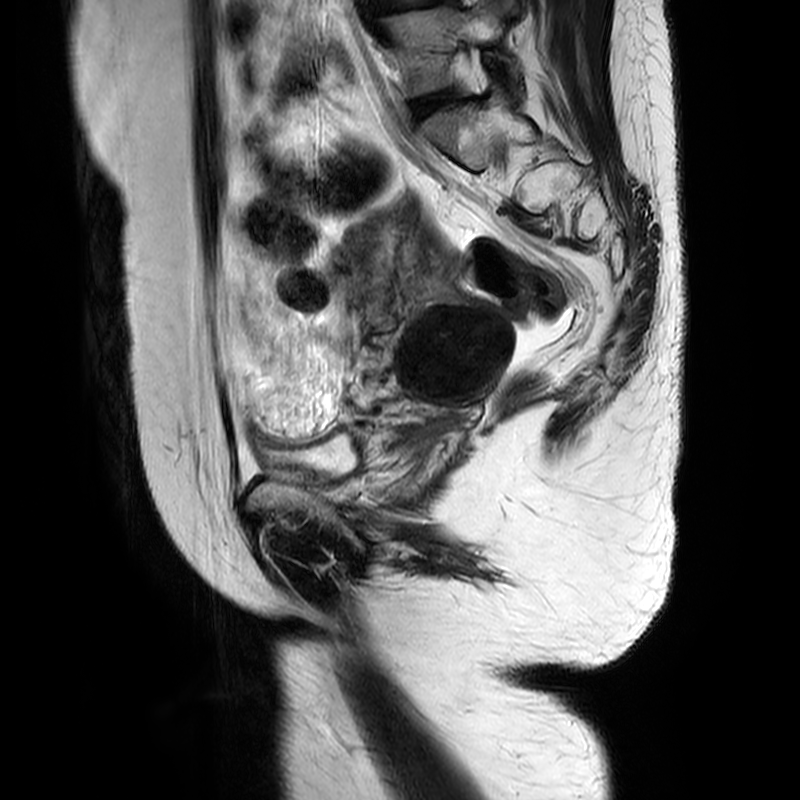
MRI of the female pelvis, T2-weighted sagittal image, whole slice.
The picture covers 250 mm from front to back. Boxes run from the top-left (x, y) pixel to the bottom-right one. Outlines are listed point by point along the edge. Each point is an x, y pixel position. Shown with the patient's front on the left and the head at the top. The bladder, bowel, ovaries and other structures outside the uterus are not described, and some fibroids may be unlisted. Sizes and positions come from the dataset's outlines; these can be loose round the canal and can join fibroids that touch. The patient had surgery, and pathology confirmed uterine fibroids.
Findings: Level: through the lateral part of the uterus, away from the endometrium. Two fibroids are recorded on this image. Fibroid 1 at (452, 352): 40 x 35 mm, subserosal, T2 hypointense to the myometrium. Fibroid 2 at (364, 240): 14 x 10 mm, intramural/subserosal, T2 isointense to the myometrium. Fibroid 1 is mostly exophytic.
Impression: Uterine fibroids; the largest on this image measures 40 x 35 mm.